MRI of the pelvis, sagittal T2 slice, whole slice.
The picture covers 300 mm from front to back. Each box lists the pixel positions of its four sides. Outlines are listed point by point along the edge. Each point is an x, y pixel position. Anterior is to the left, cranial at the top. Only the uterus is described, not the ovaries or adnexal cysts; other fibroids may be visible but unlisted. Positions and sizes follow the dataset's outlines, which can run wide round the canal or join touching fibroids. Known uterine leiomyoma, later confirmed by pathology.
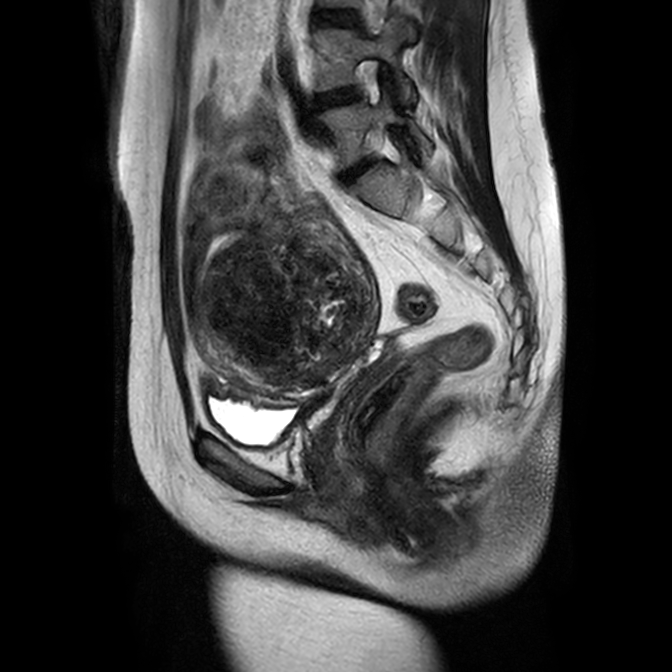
Level: through the lateral part of the uterus, away from the endometrium. At least three leiomyomas are seen. Leiomyoma 1: 79 x 76 mm, intramural/subserosal, heterogeneous T2 signal. Leiomyoma 2: 29 x 20 mm, T2 isointense to the myometrium. Leiomyoma 3: 16 x 13 mm, intramural, T2 hypointense to the myometrium. Leiomyoma 1 bulges the serosal contour.
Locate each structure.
The uterus with any fibroids is seen at outline (246, 132) (264, 135) (289, 152) (357, 245) (374, 280) (377, 317) (367, 352) (326, 381) (293, 393) (253, 392) (222, 377) (204, 360) (187, 320) (182, 225) (189, 169) (219, 139).
Leiomyoma 1 is seen at outline (299, 222) (328, 227) (367, 273) (373, 290) (371, 327) (366, 340) (333, 369) (305, 383) (268, 386) (233, 368) (213, 342) (202, 315) (203, 283) (215, 249) (233, 233).
Leiomyoma 2 occupies outline (223, 167) (246, 170) (254, 180) (254, 193) (242, 205) (219, 215) (206, 215) (194, 203) (194, 190) (202, 180).
Leiomyoma 3 lies at outline (257, 142) (269, 142) (278, 146) (282, 152) (280, 162) (266, 168) (260, 168) (252, 163) (247, 156) (247, 151) (251, 145).